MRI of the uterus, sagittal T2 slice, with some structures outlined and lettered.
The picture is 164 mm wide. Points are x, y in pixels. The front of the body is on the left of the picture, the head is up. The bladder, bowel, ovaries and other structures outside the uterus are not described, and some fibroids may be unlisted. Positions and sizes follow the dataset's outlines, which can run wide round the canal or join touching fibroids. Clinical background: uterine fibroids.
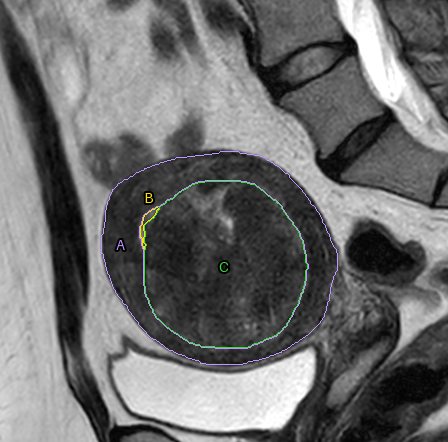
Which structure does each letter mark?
A: myometrium
B: endometrium
C: leiomyoma
This image runs through the edge of the endometrial canal. A 64 x 61 mm leiomyoma is seen. It is heterogeneous on T2, with areas of lower and higher signal.